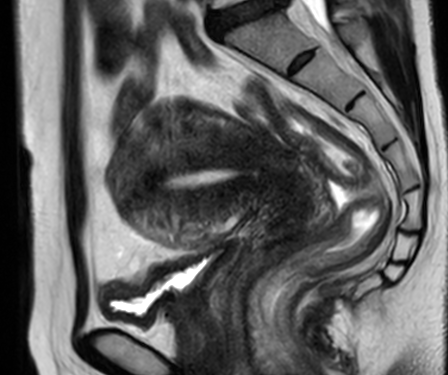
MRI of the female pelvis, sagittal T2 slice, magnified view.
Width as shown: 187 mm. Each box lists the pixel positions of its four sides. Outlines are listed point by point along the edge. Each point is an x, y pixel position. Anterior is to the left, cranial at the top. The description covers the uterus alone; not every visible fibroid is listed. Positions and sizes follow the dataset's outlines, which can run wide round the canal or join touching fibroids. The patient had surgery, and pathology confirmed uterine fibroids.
The slice passes through the body of the uterus and its endometrium. The endometrium is about 6 mm thick on this image.
Whole uterus: box left=105, top=96, right=325, bottom=251.
Endometrial canal: box left=161, top=169, right=253, bottom=188.